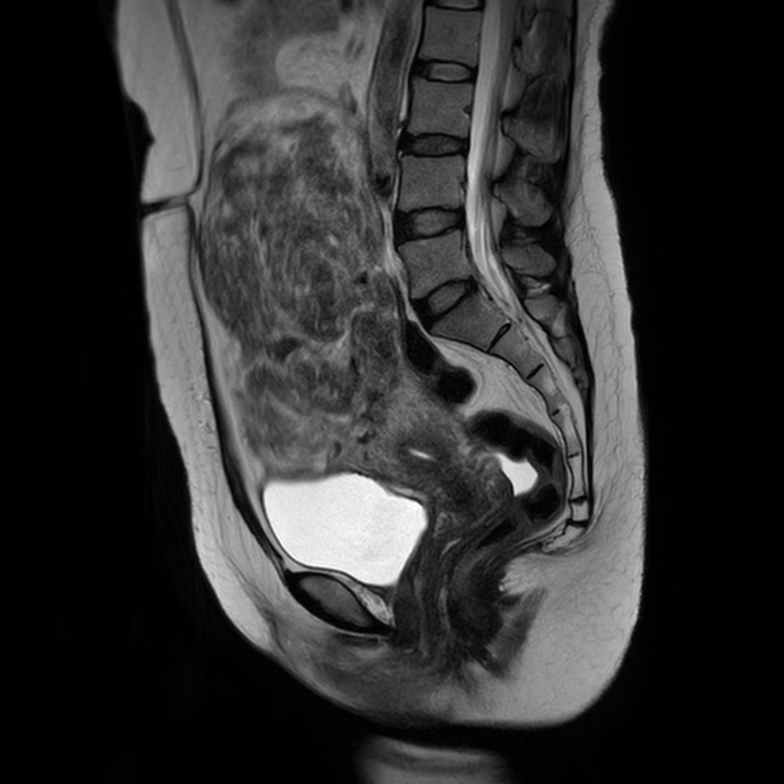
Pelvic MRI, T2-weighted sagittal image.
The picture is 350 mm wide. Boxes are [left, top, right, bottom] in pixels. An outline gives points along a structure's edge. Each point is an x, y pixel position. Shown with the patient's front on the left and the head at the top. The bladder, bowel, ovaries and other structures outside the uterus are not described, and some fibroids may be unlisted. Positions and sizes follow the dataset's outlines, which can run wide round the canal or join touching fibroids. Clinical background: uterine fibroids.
The slice passes through the endometrial canal. A 17.2 x 9.9 cm subserosal fibroid is seen off the fundus. It is about isointense to the myometrium on T2.
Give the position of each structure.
The whole uterus occupies box [197, 86, 507, 538].
The endometrial canal occupies outline 409,447 418,448 429,453 438,459 439,462 425,458 416,458 408,451.
The fibroid lies at outline 297,86 321,91 360,117 366,184 380,222 383,269 396,295 401,347 410,370 402,375 381,432 358,444 352,460 283,469 247,449 242,437 204,296 197,224 212,137 226,106 257,92.